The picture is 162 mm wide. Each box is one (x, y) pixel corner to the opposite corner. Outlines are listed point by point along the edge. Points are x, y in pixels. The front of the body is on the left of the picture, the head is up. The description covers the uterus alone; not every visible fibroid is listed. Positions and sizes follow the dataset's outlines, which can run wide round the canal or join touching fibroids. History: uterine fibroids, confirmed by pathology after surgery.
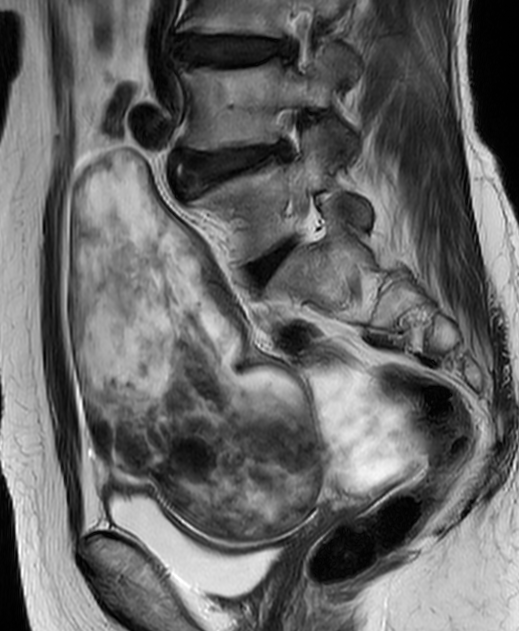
MRI of the pelvis, T2-weighted sagittal section, close-up.
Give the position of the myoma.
Box (66, 147) to (416, 540).
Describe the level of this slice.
This image runs through fibroid tissue at the edge of the uterus.
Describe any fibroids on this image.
A 141 x 80 mm myoma is seen. It is heterogeneous on T2, with areas of lower and higher signal.